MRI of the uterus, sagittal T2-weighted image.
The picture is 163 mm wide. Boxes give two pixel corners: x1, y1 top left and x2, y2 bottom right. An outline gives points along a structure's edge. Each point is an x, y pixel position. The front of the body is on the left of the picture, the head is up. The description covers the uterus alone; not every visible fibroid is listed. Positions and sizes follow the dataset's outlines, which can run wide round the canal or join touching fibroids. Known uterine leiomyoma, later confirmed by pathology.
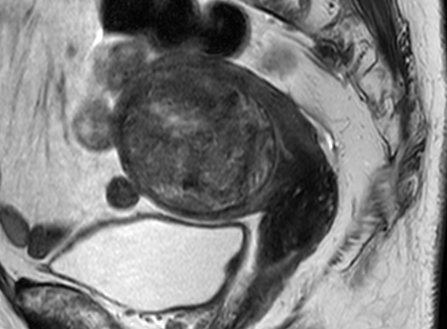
This image runs through the endometrial canal. A 59 x 52 mm transmural (submucosal/subserosal) fibroid is seen. It takes up nearly the full thickness of the myometrium, from endometrium to serosa. It has heterogeneous T2 signal.
The uterus with any fibroids is seen at outline 184,56 220,59 250,73 289,96 309,124 333,186 326,220 302,248 262,264 258,213 186,217 161,208 129,180 111,140 113,104 137,73.
Endometrium: outline 269,113 290,159 278,152 274,174 265,186 277,153.
The fibroid occupies outline 178,67 232,79 273,124 273,169 241,204 213,212 167,205 144,188 127,160 123,129 135,91 148,75.